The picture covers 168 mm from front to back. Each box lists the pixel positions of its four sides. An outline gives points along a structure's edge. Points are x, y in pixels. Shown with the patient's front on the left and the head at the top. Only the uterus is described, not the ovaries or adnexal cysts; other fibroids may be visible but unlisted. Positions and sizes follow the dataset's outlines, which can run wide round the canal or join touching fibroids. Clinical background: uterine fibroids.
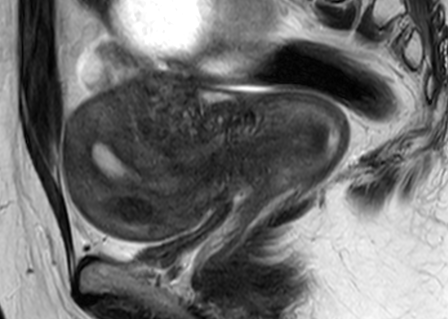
MRI of the uterus, sagittal T2-weighted image.
Level: through the body of the uterus and its endometrium. Two myomas are recorded on this image. Myoma 1: 35 x 27 mm, in the posterior body, T2 isointense to the myometrium. Myoma 2: 20 x 10 mm, in the anterior uterine body, T2 hypointense to the myometrium.
[{"name": "uterus with any fibroids", "at": "outline (158, 74) (188, 75) (222, 90) (307, 97) (329, 116) (329, 147) (312, 168) (238, 188) (177, 232) (156, 239) (111, 234) (69, 194) (62, 177) (65, 123) (83, 103)"}, {"name": "endometrium", "at": "outline (96, 142) (102, 143) (121, 165) (138, 177) (138, 181) (127, 173) (116, 179) (109, 177) (93, 158) (93, 146)"}, {"name": "myoma 1", "at": "outline (141, 84) (182, 87) (198, 93) (214, 118) (210, 142) (183, 152) (168, 152) (146, 142) (138, 130) (133, 106) (134, 90)"}, {"name": "myoma 2", "at": "outline (119, 198) (133, 198) (149, 204) (158, 210) (160, 221) (156, 223) (127, 222) (112, 207) (112, 200)"}]